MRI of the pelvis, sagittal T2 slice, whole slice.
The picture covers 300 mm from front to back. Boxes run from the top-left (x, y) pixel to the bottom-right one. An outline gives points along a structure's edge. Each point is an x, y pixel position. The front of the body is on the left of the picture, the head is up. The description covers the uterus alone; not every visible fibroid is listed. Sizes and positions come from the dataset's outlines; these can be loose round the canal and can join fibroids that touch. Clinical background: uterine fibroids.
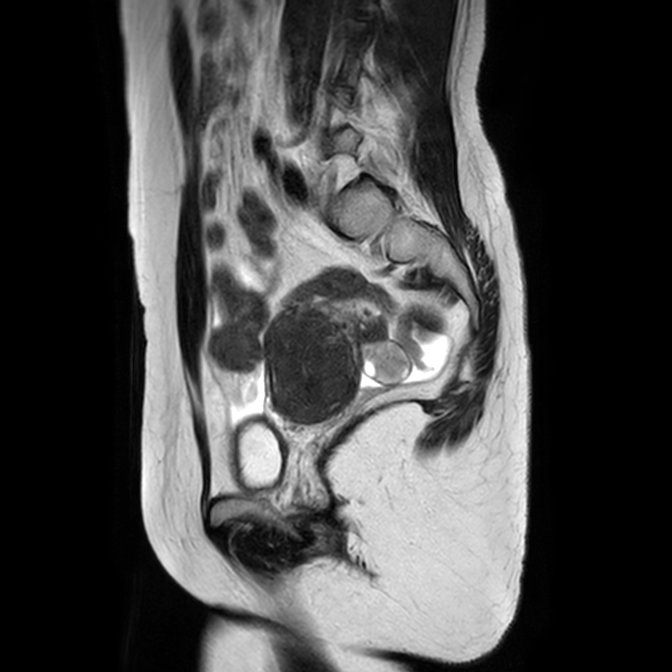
Findings: This image runs through the lateral part of the uterus. At least two myomas are seen. Myoma 1: 52 x 44 mm. Myoma 2: 12 x 12 mm, intramural/subserosal. Both are hypointense to the myometrium on T2.
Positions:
- Whole uterus: outline 375,285 391,297 394,312 386,317 386,339 361,343 360,386 351,399 315,422 297,422 278,411 266,353 267,332 276,316 349,298
- Myoma 1: outline 308,307 339,326 357,368 357,386 334,413 315,422 297,422 274,407 266,337 277,315
- Myoma 2: outline 378,316 383,317 388,322 389,335 384,340 373,341 366,334 365,326 370,320
Impression: Uterine myomas; the largest on this image measures 52 x 44 mm.